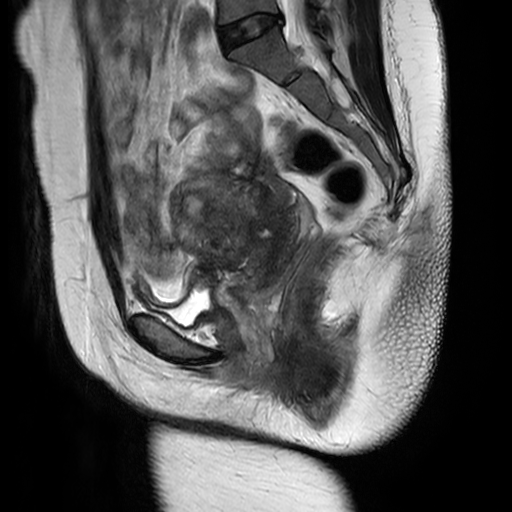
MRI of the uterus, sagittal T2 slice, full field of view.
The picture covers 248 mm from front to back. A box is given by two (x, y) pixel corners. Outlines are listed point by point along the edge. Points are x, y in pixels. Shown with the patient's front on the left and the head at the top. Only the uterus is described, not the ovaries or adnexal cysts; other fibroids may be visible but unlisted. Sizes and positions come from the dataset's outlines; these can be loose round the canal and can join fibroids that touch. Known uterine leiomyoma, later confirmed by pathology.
The plane lies through the endometrial canal. There is a 10 x 9 mm myoma in the anterior body. It is larger on neighboring slices. It is T2 isointense to the myometrium.
[{"name": "uterus", "at": "box (170, 171)-(314, 299)"}, {"name": "endometrial canal", "at": "box (186, 196)-(200, 214)"}, {"name": "canal at the isthmus", "at": "box (258, 228)-(270, 236)"}, {"name": "myoma", "at": "box (209, 229)-(225, 248)"}]